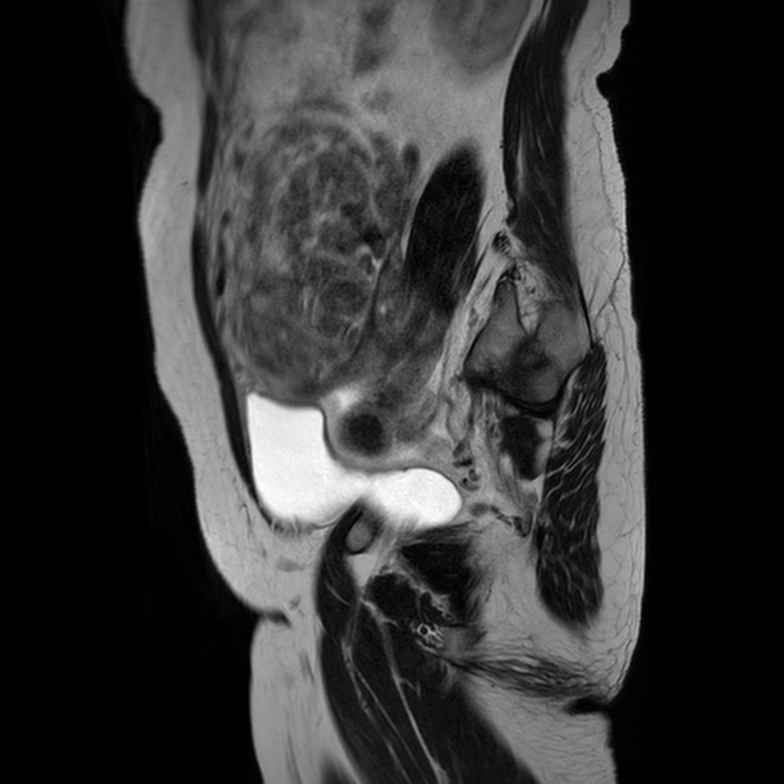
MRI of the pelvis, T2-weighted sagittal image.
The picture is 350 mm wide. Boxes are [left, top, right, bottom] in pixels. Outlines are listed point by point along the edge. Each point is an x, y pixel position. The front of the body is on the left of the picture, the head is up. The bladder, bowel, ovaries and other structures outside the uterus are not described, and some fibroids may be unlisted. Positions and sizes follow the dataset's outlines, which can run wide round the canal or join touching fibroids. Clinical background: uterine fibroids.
This image runs through the lateral part of the uterus. This slice shows at least two myomas. Myoma 1 at (304, 206): 129 x 87 mm, subserosal, heterogeneous T2 signal. Myoma 2 at (364, 431): 19 x 16 mm, T2 hypointense to the myometrium. More than half of myoma 1 projects beyond the myometrium.